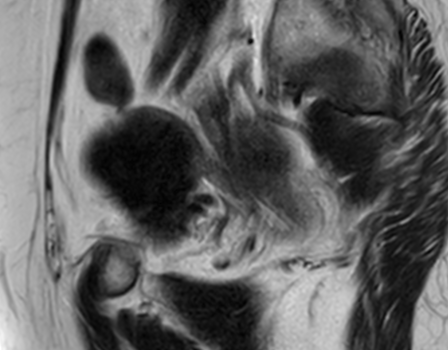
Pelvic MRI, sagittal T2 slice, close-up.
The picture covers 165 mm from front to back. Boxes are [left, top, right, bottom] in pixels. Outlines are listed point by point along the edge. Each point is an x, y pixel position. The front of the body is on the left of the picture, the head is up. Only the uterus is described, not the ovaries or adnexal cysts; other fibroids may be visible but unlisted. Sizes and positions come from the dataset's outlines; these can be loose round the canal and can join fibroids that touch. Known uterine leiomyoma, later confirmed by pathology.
The slice passes through a fibroid, away from the endometrium. A fibroid measures 4.3 x 4.2 cm. This slice cuts it off-center. It is T2 hypointense to the myometrium.
The fibroid occupies box [89, 107, 202, 223].